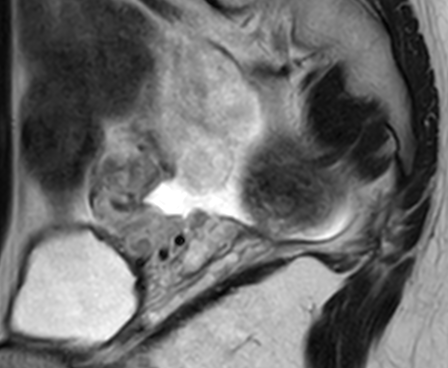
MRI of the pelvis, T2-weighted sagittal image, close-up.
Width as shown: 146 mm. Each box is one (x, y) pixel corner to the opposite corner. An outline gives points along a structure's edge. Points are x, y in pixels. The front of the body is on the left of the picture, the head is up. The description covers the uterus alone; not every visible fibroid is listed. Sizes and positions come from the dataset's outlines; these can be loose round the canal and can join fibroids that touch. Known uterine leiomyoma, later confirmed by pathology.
Findings: Level: through a fibroid, away from the endometrium. A fibroid measures 3.4 x 3.0 cm. This slice cuts it off-center. It is heterogeneous on T2, with areas of lower and higher signal.
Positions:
- Fibroid: outline 274,137 297,142 331,175 332,218 296,236 255,223 244,201 244,163
Impression: Uterine fibroid, 3.4 x 3.0 cm in this plane.